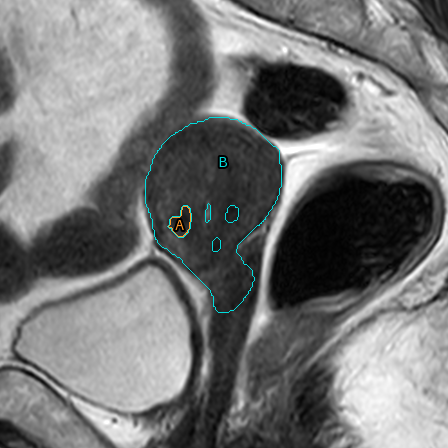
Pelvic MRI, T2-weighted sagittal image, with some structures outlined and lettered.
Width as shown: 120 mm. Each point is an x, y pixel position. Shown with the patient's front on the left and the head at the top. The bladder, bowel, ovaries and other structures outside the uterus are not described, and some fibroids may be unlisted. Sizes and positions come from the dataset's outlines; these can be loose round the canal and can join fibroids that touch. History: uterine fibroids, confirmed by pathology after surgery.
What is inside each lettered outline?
A: fibroid 1
B: myometrium
This image runs through the edge of the endometrial canal. This slice shows at least three fibroids. Fibroid 1 at (179, 224): 9 x 6 mm, intramural. Fibroid 2 at (232, 214): 5 x 4 mm, intramural. Fibroid 3 at (215, 242): 4 x 2 mm.